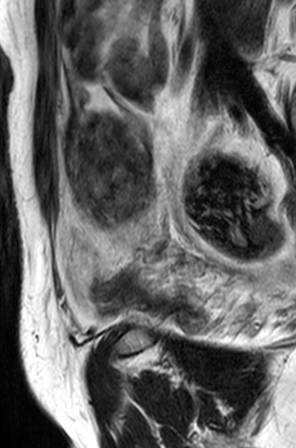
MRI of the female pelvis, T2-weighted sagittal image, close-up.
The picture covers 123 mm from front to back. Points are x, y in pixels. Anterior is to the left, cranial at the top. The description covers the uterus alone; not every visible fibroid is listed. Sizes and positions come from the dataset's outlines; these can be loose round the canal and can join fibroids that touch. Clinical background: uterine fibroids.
Level: through the lateral part of the uterus.
The myometrium is seen at (110, 175).